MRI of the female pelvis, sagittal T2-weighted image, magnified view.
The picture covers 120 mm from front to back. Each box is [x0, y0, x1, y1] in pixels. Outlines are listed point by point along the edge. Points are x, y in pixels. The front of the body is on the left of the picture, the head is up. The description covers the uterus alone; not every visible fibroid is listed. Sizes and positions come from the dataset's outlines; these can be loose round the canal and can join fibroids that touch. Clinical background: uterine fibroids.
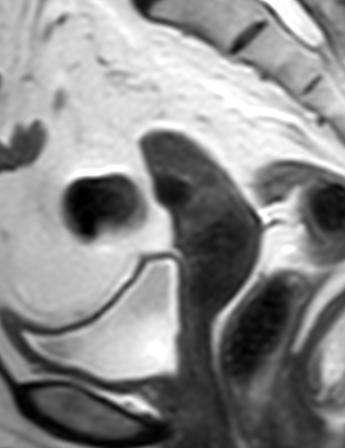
The plane lies through the myometrium, with the endometrium out of plane. At least two fibroids are seen. Fibroid 1: 2.2 x 1.3 cm. Fibroid 2: 1.5 x 1.3 cm, intramural/subserosal. Both are hypointense to the myometrium on T2. Fibroid 1 is larger on neighboring slices.
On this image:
- Uterus with any fibroids: outline 151,131 169,131 208,156 259,219 255,262 241,286 221,302 196,302 187,293 176,223 172,210 156,201 140,147
- Fibroid 1: outline 219,221 239,221 244,223 246,230 244,248 223,255 208,255 190,250 187,241 194,239
- Fibroid 2: outline 158,176 178,176 192,183 192,190 178,205 158,203 154,194 154,185